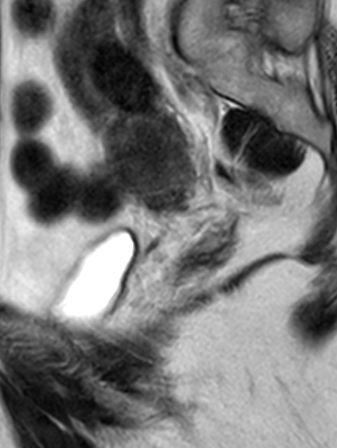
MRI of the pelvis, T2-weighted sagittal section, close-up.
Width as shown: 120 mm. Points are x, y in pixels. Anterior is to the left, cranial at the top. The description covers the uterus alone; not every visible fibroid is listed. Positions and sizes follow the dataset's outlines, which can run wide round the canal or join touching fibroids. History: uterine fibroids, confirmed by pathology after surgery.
The slice passes through the lateral part of the uterus.
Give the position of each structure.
The myometrium is seen at (144, 147).